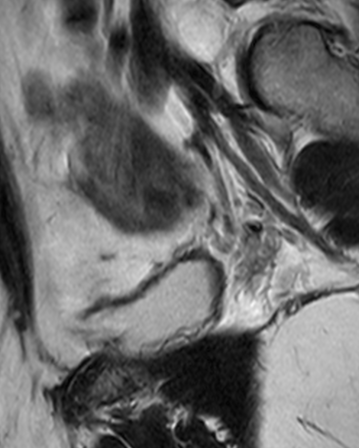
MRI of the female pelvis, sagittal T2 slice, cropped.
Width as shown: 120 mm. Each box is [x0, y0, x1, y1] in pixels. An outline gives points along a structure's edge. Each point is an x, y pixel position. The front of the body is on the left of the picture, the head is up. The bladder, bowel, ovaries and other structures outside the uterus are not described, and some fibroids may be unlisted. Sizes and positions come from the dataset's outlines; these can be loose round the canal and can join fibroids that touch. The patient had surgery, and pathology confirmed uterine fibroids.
The plane lies through the lateral part of the uterus. There is a 1.3 x 1.0 cm intramural leiomyoma at (157, 201). On T2 it is hypointense relative to the myometrium.